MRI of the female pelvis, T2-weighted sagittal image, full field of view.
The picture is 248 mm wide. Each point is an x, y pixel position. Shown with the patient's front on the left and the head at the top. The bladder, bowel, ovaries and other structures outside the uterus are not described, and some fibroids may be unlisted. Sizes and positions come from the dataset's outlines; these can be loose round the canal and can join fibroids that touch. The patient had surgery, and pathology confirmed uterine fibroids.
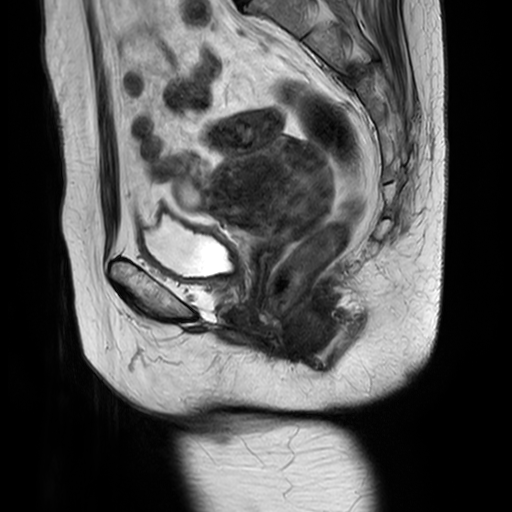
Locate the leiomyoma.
(281, 192).
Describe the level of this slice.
The plane lies through a fibroid, away from the endometrium.
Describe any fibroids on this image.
A leiomyoma measures 62 x 50 mm.